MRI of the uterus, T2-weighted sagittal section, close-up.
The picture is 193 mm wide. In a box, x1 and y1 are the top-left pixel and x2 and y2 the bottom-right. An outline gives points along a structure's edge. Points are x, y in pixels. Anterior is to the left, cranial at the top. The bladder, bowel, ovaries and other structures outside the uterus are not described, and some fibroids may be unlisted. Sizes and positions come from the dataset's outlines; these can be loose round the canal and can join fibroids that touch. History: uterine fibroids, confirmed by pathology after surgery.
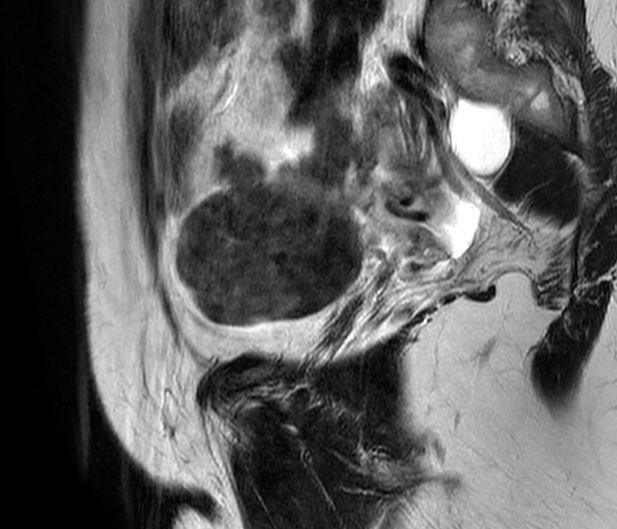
The plane lies through a fibroid, away from the endometrium. There is a 59 x 45 mm leiomyoma.
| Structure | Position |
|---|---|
| leiomyoma | box x1=176 y1=182 x2=360 y2=325 |